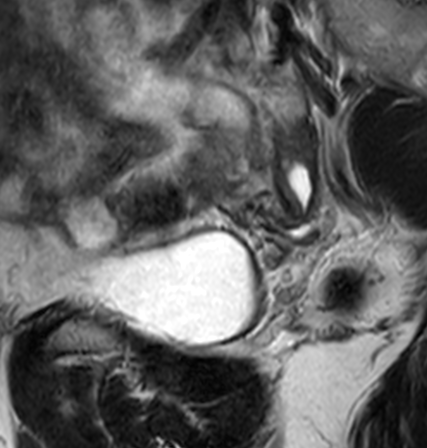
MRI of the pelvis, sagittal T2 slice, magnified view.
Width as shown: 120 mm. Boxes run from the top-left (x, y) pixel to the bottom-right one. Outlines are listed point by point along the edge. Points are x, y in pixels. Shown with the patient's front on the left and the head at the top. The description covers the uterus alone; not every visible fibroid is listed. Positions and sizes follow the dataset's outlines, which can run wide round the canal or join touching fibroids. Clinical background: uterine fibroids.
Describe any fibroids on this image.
An 18 x 15 mm myoma is seen at (148, 200).
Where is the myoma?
Box (122, 177) to (183, 223).
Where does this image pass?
The plane lies through a fibroid, away from the endometrium.